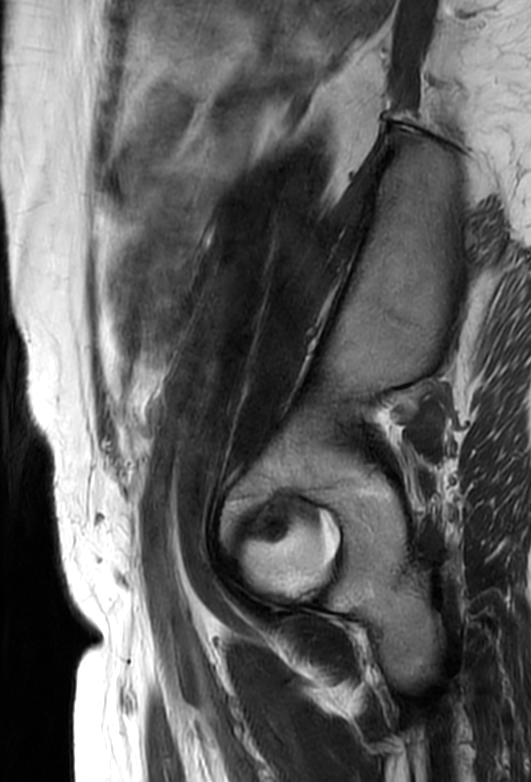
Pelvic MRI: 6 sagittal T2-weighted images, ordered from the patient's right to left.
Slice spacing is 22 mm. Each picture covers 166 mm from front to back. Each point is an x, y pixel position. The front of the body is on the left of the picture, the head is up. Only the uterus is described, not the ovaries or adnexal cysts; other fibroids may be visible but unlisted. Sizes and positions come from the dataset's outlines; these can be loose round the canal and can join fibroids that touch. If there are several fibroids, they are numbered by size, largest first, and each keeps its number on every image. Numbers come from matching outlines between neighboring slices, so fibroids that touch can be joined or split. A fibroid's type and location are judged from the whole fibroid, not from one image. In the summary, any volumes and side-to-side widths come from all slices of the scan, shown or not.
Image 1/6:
The slice passes through the right lateral part of the uterus, away from the endometrium.
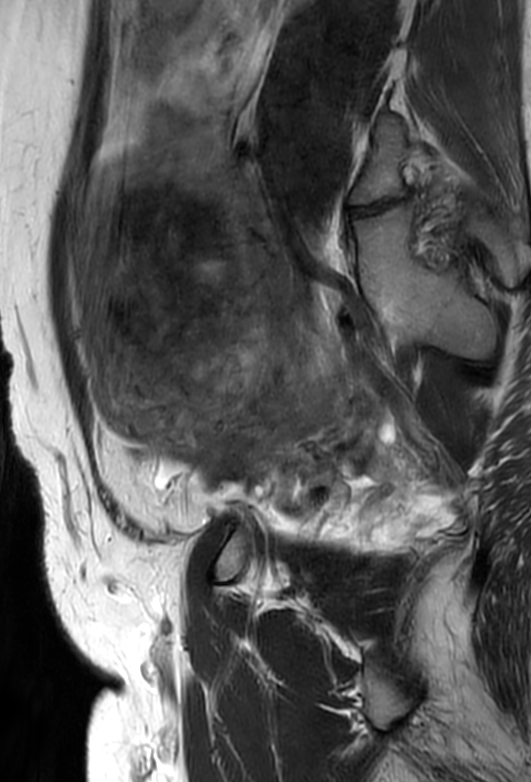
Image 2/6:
Level: through the right lateral part of the uterus. At least one fibroid is seen. Fibroid 1 at (172, 259): 57 x 41 mm, intramural.
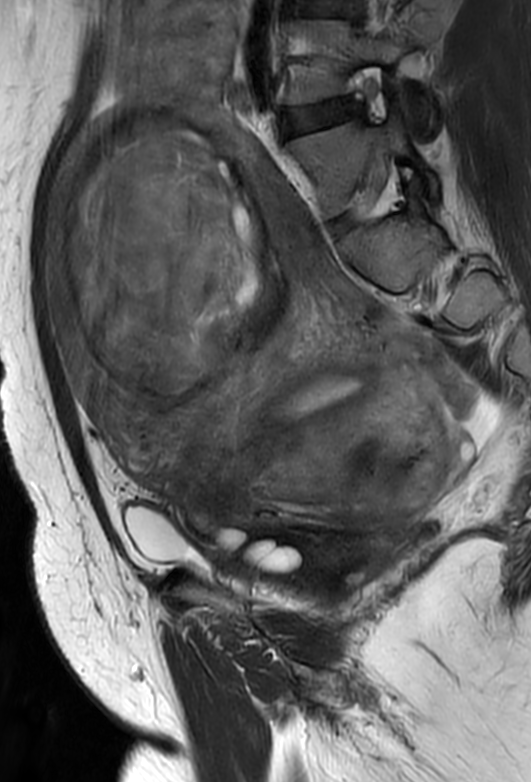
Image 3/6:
This image runs through the endometrial canal. This slice shows at least two fibroids. Fibroid 1 at (173, 273): 91 x 67 mm, intramural. Fibroid 2 at (379, 464): 26 x 18 mm, in the posterior uterine body, T2 hypointense to the myometrium. At least two nabothian cysts are seen, the largest 18 mm.
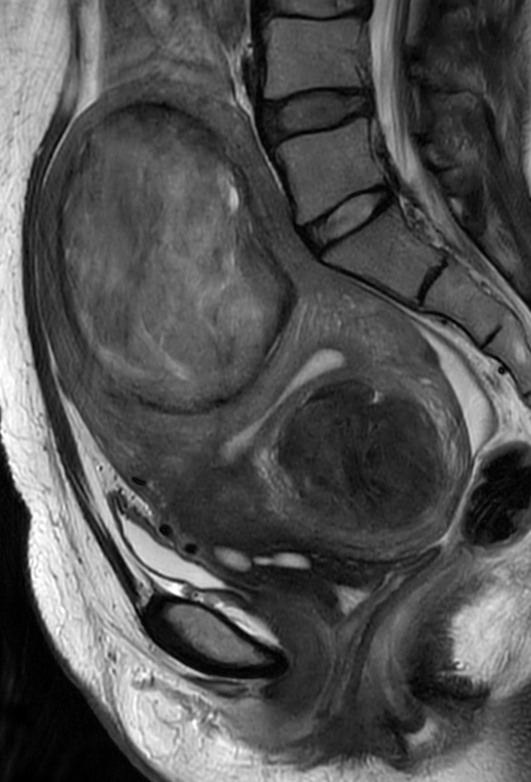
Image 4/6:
This image runs through the endometrial and endocervical canals. At least two fibroids are seen. Fibroid 1 at (172, 292): 99 x 70 mm, intramural. Fibroid 2 at (358, 461): 55 x 49 mm, in the posterior uterine body, T2 hypointense to the myometrium. There are nabothian cysts, up to 18 mm.
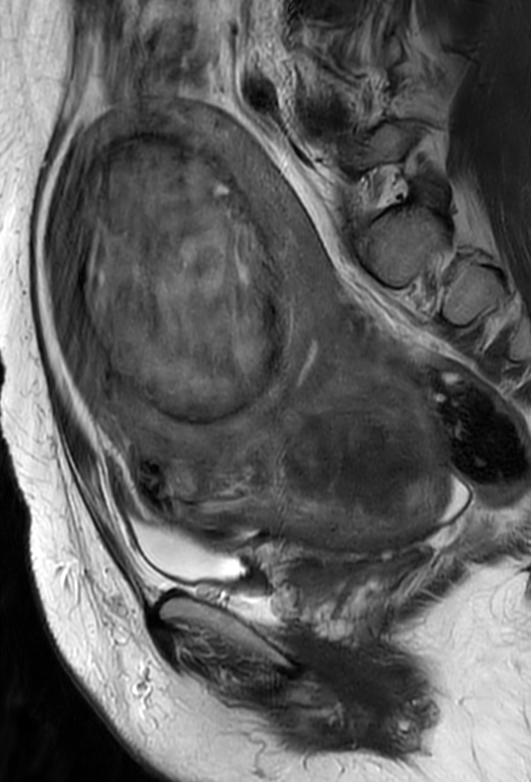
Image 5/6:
Level: through the edge of the endometrial canal. Two fibroids are recorded on this image. Fibroid 1 at (181, 288): 92 x 61 mm, intramural. Fibroid 2 at (377, 463): 50 x 38 mm, in the posterior uterine body, T2 hypointense to the myometrium.
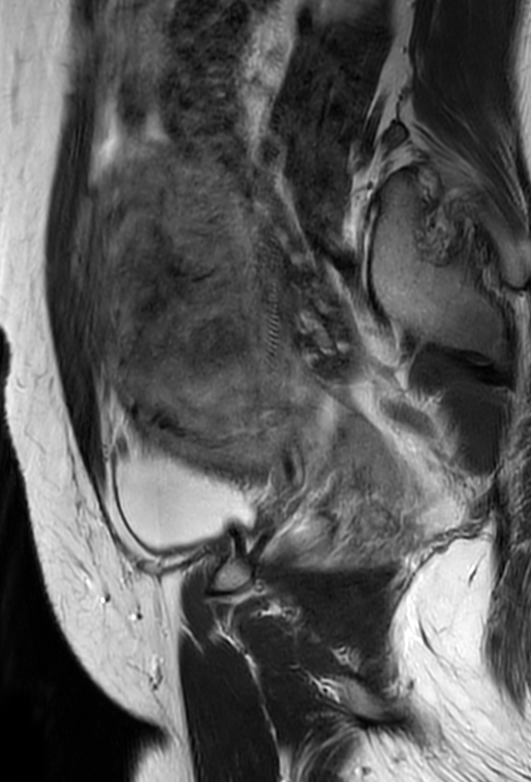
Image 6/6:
The plane lies through the left lateral part of the uterus, away from the endometrium. One fibroid is recorded on this image. Fibroid 1 at (168, 314): 60 x 35 mm.
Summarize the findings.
With any fibroids the uterus measures about 182 x 112 x 132 mm (two sagittal diameters x width) and 1170 mL. At least three fibroids are recorded. Fibroid 1, the largest (image 4): 99 x 70 x 97 mm, intramural. Fibroid 2 (image 4): 55 x 49 x 57 mm, in the posterior uterine body, T2 hypointense to the myometrium. Total fibroid volume is about 442 mL. Nabothian cysts measure up to 18 mm. Pathology after surgery confirmed uterine fibroids.